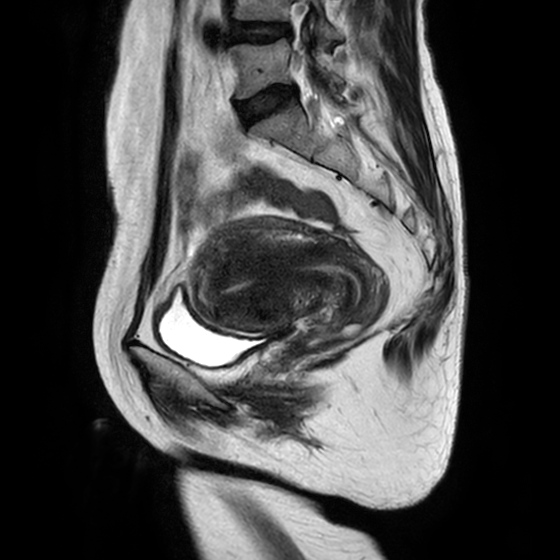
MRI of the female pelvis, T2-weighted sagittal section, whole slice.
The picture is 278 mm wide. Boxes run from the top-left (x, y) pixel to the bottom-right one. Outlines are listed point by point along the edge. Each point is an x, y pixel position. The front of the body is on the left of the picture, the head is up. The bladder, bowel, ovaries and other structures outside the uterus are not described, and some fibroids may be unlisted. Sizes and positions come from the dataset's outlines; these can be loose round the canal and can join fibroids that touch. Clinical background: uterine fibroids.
The plane lies through the body of the uterus and its endometrium. A 19 x 17 mm intramural fibroid is seen in the anterior uterine body. The distance from it to the endometrium is 4 mm. On T2 it is hypointense relative to the myometrium.
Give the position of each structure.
The uterus occupies outline 260,215 326,230 378,267 388,286 388,302 379,318 349,325 336,334 329,322 333,308 328,304 275,330 241,332 205,319 190,298 191,257 213,229.
The endometrial and endocervical canal is seen at outline 323,263 334,264 345,267 351,270 359,277 362,287 362,293 359,300 356,303 353,302 354,284 352,279 346,273 329,270 297,269 298,267 302,266.
Endometrium: box (222, 280) to (252, 291).
Fibroid: outline 269,285 279,288 287,301 280,315 274,320 262,319 254,309 254,299 257,289 261,286.